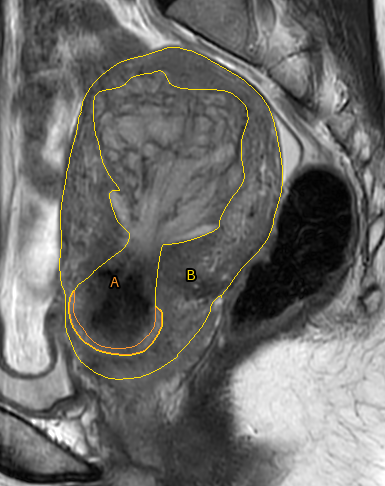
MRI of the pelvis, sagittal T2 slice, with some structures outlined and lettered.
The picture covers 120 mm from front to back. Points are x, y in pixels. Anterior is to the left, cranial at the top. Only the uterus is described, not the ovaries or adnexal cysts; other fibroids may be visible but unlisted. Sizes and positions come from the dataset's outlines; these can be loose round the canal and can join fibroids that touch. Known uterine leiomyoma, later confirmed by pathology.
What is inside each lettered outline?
A: endocervical canal
B: myometrium and cervical stroma
The plane lies through the endometrial and endocervical canals. There is an 89 x 53 mm fibroid. It has heterogeneous T2 signal.